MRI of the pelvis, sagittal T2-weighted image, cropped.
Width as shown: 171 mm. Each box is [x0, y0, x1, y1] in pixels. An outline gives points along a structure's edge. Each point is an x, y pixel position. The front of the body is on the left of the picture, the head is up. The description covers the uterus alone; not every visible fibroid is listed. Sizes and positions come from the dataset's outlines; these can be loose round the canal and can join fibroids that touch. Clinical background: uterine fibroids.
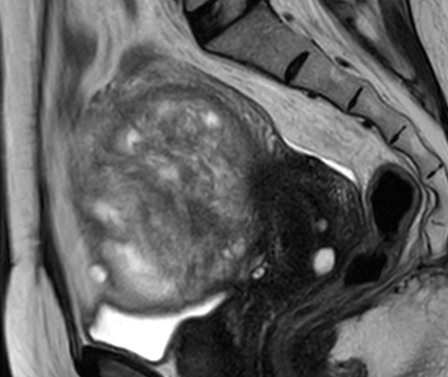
Level: through the cervix and its canal but beside the endometrium. There is an 87 x 71 mm intramural/subserosal myoma. It lies mostly within the myometrium and has a subserosal part. It is heterogeneous on T2, with areas of lower and higher signal. There are nabothian cysts, up to 11 mm.